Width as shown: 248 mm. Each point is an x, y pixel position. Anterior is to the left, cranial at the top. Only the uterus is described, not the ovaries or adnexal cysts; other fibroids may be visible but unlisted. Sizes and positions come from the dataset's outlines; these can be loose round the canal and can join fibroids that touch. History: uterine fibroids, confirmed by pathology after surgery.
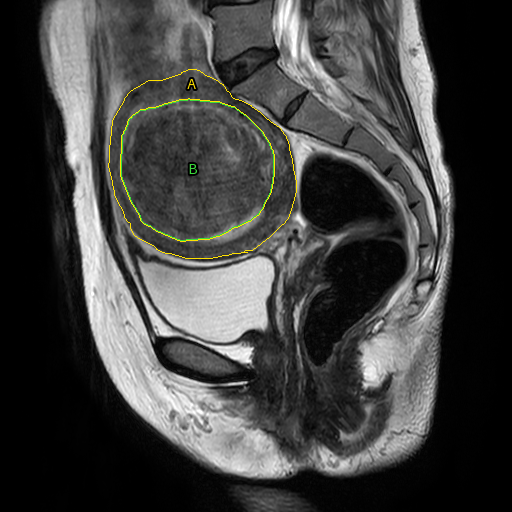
MRI of the pelvis, sagittal T2 slice, with lettered outlines.
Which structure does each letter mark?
A: myometrium
B: myoma
This image runs through the lateral part of the uterus. A myoma measures 78 x 72 mm. It is about isointense to the myometrium on T2.